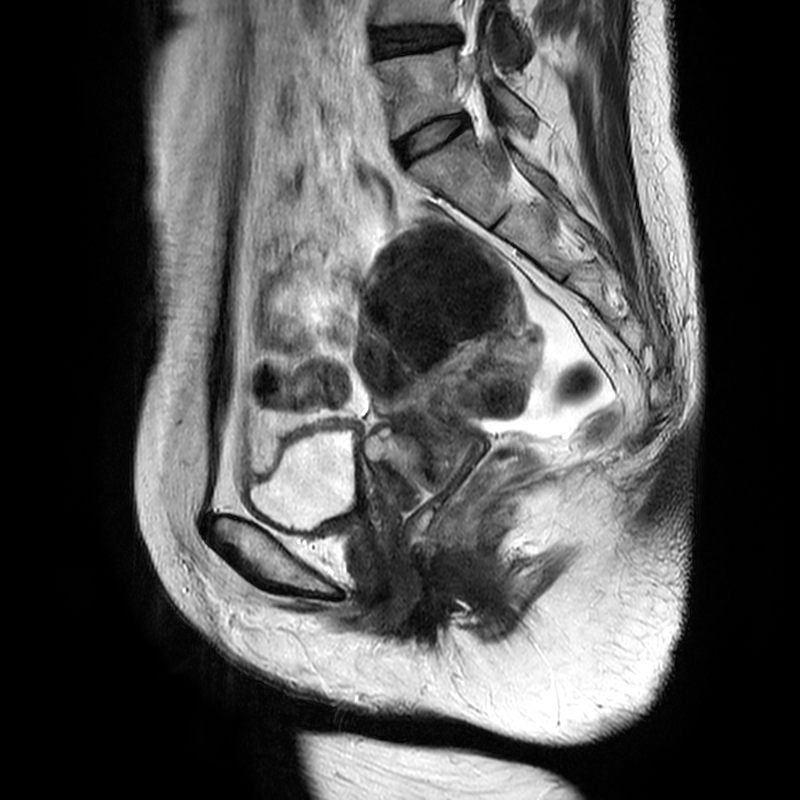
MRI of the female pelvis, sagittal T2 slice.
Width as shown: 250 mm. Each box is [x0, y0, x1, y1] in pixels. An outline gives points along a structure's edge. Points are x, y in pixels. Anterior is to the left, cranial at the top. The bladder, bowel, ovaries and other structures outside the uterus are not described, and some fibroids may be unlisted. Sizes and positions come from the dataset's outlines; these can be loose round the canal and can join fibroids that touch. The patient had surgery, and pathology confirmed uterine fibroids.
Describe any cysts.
There are nabothian cysts, up to 8 mm.
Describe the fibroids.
At least three fibroids are seen. Fibroid 1 at (433, 288): 47 x 45 mm, intramural/subserosal. Fibroid 2 at (384, 377): 21 x 13 mm, intramural/subserosal. Fibroid 3 at (505, 398): 15 x 14 mm, intramural/subserosal. All are T2 hypointense to the myometrium. Fibroid 1 lies mostly within the myometrium and has a subserosal part.
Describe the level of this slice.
The slice passes through the endocervical canal, with the endometrium out of plane.
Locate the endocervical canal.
Outline 394,436 410,438 417,444 420,467 432,486 431,494 419,494 384,454 385,446 382,442.